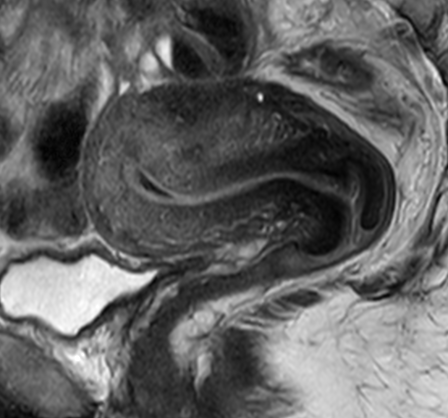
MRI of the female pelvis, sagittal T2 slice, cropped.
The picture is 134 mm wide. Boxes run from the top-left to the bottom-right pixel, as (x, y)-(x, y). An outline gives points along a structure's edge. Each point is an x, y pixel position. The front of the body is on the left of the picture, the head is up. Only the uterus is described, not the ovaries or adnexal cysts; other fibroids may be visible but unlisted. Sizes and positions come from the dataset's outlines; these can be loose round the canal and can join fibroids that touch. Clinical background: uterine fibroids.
Level: through the endometrial and endocervical canals. Anteverted uterus. This slice shows at least two fibroids. Fibroid 1 at (185, 105): 1.1 x 0.8 cm, in the posterior uterine body, T2 hypointense to the myometrium. Fibroid 2 at (194, 154): 8 x 7 mm, intramural, in the posterior uterine body. This slice cuts fibroid 1 off-center.